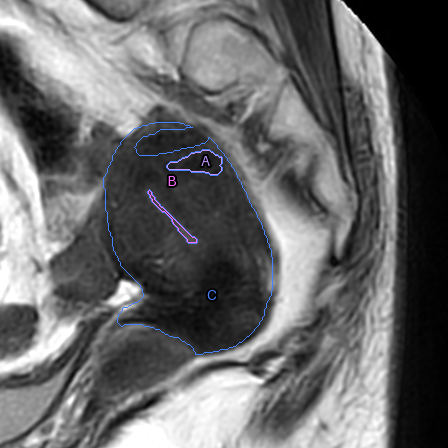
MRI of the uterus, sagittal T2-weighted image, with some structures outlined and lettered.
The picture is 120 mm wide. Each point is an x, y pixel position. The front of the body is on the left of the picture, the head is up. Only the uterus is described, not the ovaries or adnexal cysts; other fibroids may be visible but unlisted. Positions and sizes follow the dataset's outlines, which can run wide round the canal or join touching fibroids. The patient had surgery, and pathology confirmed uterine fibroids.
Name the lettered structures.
A: fibroid 2
B: endometrium
C: myometrium
The slice passes through the endometrial canal. Two fibroids are recorded on this image. Fibroid 1 at (165, 140): 2.0 x 0.7 cm, intramural/subserosal. Fibroid 2 at (205, 160): 1.5 x 0.7 cm. Both are hypointense to the myometrium on T2.